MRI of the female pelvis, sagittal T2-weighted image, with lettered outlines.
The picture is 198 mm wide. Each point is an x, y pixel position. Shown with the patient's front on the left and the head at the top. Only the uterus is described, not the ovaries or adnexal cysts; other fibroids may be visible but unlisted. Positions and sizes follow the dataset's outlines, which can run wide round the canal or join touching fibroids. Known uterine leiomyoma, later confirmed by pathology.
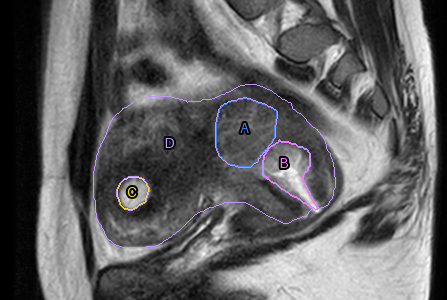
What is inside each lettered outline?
A: fibroid
B: uterine canal
C: uterine canal
D: myometrium
The slice passes through the uterine canal. A fibroid measures 33 x 30 mm.